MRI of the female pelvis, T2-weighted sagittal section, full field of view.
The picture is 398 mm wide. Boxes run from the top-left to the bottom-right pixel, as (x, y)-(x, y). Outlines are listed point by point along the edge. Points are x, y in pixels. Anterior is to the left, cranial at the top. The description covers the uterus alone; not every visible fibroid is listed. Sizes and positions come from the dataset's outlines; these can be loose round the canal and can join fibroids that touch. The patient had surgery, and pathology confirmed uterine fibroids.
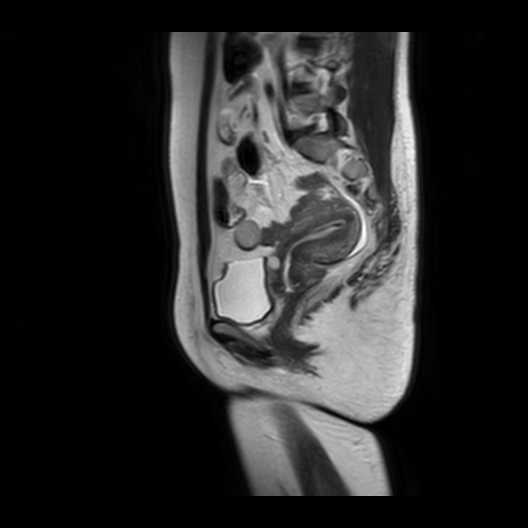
The plane lies through the endometrial and endocervical canals. The uterus is retroverted. A fibroid at the fundus at (348, 216) measures 10 x 9 mm. It is hypointense to the myometrium on T2. A 12 mm nabothian cyst is seen.